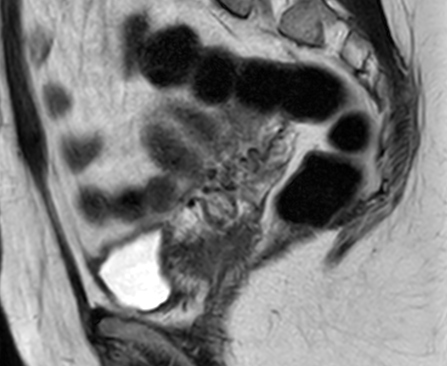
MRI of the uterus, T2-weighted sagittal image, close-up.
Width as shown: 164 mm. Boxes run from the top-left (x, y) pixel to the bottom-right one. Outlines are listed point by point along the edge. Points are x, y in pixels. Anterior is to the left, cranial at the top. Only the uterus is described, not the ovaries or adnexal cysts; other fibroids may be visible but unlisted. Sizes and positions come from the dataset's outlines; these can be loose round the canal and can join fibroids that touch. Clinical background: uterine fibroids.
Level: through the cervix.
[{"name": "cervix", "at": "outline 247,217 254,223 253,240 246,255 235,265 213,275 204,275 187,270 176,257 175,248 201,238 230,219"}]